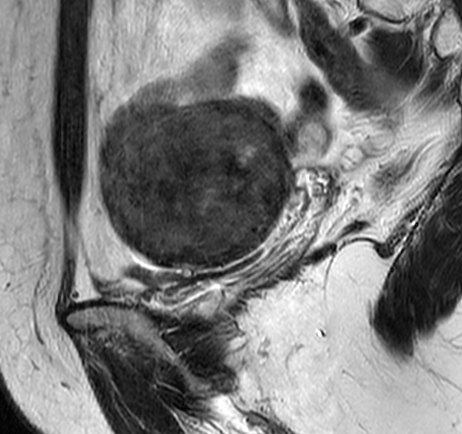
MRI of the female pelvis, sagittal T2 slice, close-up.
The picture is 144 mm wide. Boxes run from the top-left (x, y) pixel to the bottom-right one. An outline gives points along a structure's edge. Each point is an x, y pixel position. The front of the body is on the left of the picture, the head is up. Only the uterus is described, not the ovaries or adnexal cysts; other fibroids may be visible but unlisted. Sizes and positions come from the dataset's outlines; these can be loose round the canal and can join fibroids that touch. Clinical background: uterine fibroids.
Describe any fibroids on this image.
A 6.1 x 5.1 cm leiomyoma is seen.
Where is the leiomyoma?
Box (105, 102) to (290, 271).
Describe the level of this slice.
This image runs through fibroid tissue at the edge of the uterus.